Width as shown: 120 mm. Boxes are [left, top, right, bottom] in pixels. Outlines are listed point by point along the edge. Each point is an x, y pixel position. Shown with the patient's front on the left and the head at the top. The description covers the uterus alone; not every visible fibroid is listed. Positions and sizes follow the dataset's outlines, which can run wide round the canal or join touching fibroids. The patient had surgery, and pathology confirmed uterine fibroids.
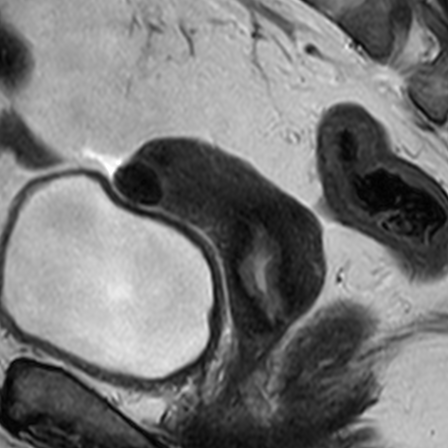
MRI of the female pelvis, sagittal T2 slice, cropped.
This image runs through the cervix and its canal but beside the endometrium. There is a 1.5 x 1.0 cm intramural/subserosal leiomyoma. It bulges the serosal contour. It is T2 hypointense to the myometrium.
[{"name": "uterus with any fibroids", "at": "outline 170,136 192,136 240,156 321,220 323,271 316,291 261,334 240,329 232,318 225,269 207,230 180,210 135,198 116,183 116,170 131,155 148,141"}, {"name": "endocervical canal", "at": "box [242, 228, 283, 318]"}, {"name": "leiomyoma", "at": "box [114, 164, 163, 204]"}]